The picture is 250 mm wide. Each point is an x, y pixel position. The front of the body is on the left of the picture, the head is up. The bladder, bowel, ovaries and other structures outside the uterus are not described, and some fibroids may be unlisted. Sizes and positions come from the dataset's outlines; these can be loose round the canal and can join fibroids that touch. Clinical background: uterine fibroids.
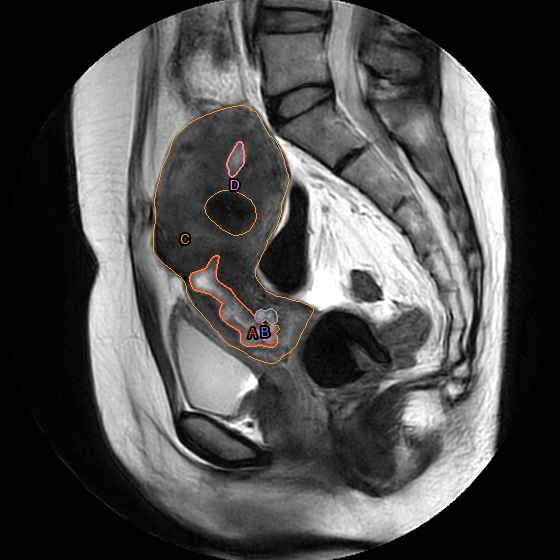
MRI of the female pelvis, T2-weighted sagittal section, with lettered outlines.
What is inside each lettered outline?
A: endometrial and endocervical canal
B: nabothian cyst
C: myometrium and cervical stroma
D: endometrium
The slice passes through the endometrial and endocervical canals. The uterus is 11.7 x 6.7 cm on this image, leiomyomas included. A leiomyoma at (233, 212) measures 2.3 x 1.9 cm. It is hypointense to the myometrium on T2. At least three nabothian cysts are seen, the largest 1.0 cm.